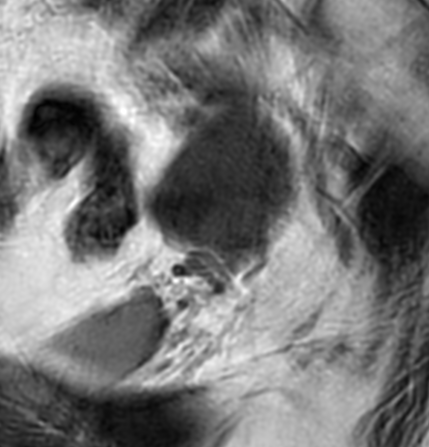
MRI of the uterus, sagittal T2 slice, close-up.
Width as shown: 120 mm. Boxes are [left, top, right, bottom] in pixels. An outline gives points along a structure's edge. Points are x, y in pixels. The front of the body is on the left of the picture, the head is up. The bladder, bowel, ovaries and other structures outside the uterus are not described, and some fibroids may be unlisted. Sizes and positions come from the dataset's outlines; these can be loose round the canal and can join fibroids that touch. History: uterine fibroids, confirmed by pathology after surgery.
Level: through the lateral part of the uterus. A 1.7 x 1.2 cm intramural fibroid is seen. On T2 it is hypointense relative to the myometrium.
The whole uterus is seen at box [146, 106, 296, 254].
The fibroid is seen at box [156, 189, 214, 229].